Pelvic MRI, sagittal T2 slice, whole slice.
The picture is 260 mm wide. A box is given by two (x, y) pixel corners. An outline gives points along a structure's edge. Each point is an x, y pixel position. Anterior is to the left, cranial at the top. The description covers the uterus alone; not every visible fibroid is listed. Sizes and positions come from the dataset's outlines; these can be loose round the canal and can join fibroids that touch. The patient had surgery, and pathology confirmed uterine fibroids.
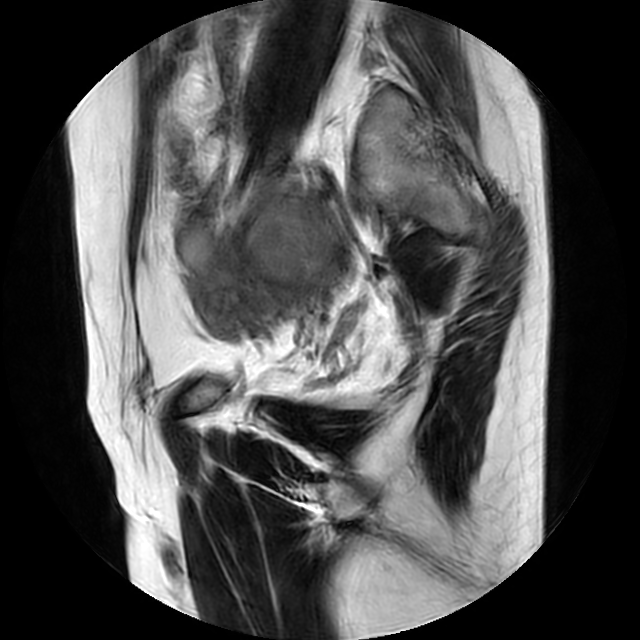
The plane lies through the lateral part of the uterus. There is a 41 x 36 mm myoma. It is larger on neighboring slices. It is T2 isointense to the myometrium.
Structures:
- Uterus: box (188, 186)-(357, 343)
- Myoma: box (248, 197)-(338, 284)